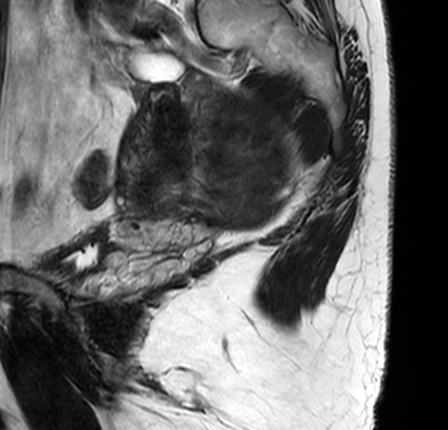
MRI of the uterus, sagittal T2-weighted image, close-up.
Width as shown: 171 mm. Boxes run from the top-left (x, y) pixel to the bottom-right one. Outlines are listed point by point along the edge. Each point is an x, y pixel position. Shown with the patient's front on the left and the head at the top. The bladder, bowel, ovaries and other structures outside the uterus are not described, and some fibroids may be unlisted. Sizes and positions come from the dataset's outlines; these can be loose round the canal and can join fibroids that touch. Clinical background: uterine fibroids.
This image runs through the lateral part of the uterus. A fibroid measures 44 x 31 mm. This slice cuts it off-center.
[{"name": "whole uterus", "at": "box (117, 101) to (187, 202)"}, {"name": "fibroid", "at": "box (204, 103) to (282, 216)"}]